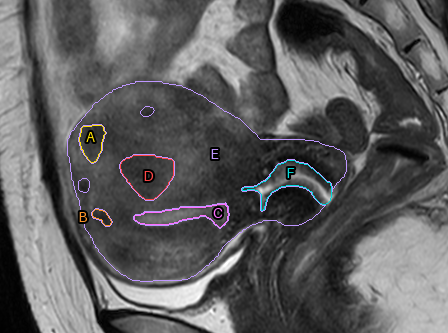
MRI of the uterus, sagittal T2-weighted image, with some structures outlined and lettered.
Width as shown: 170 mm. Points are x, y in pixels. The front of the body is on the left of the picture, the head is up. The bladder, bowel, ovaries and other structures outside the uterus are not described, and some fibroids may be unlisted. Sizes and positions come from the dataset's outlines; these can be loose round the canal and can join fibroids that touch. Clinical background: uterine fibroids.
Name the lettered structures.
A: fibroid 2
B: fibroid 3
C: endometrium
D: fibroid 1
E: myometrium and cervical stroma
F: endocervical canal
The slice passes along the endocervical canal and up the endometrial canal. The uterus lies anteverted. At least five fibroids are seen. Fibroid 1 at (149, 176): 21 x 17 mm, in the posterior body just below the fundus. Fibroid 2 at (90, 139): 15 x 10 mm, at the posterior fundus. Fibroid 3 at (102, 215): 8 x 5 mm, intramural, at the fundus. Fibroid 4 at (84, 183): 5 x 4 mm, intramural, in the posterior fundus. Fibroid 5 at (146, 111): 5 x 4 mm, intramural, in the posterior uterine body. This slice cuts fibroid 1 off-center.